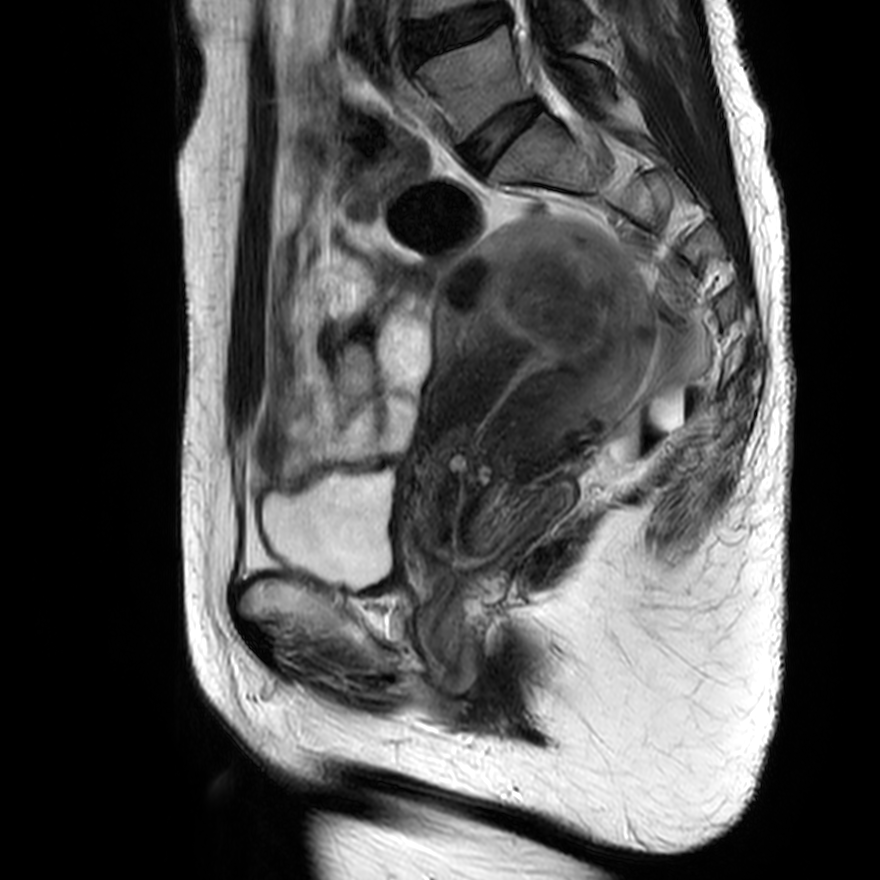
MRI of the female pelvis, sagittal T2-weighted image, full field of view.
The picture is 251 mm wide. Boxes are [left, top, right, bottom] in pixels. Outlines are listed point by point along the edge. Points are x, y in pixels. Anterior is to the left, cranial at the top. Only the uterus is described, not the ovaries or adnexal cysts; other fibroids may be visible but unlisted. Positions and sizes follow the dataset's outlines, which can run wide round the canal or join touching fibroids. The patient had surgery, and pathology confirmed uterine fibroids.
The slice passes along the endocervical canal and up the endometrial canal. Size of the uterus in this plane: 10.4 x 6.4 cm, myomas included. At least four myomas are seen. Myoma 1: 3.6 x 3.2 cm, submucosal, T2 isointense to the myometrium. Myoma 2: 1.8 x 1.1 cm, intramural/subserosal, T2 hypointense to the myometrium. Myoma 3: 4 x 4 mm, intramural. Myoma 4: 4 x 4 mm, intramural. Myoma 1 borders the endometrium but lies partly within the myometrium. There are nabothian cysts, up to 6 mm.
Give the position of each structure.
Whole uterus: outline 538,217 585,227 628,258 648,298 653,354 616,425 534,483 540,496 494,552 443,561 416,537 406,494 432,375 436,305 445,277 478,244.
The endometrium is seen at outline 492,292 516,324 558,351 575,350 586,345 607,314 605,330 592,347 531,372 504,397 477,440 479,453 476,454 470,444 474,433 535,349 529,340 514,337 493,317 490,313.
The endocervical canal occupies outline 459,475 464,489 464,496 463,504 460,509 459,524 456,534 456,539 454,541 456,542 457,545 457,555 456,555 454,554 452,545 453,509 458,497 458,476.
Myoma 1: outline 536,232 559,232 606,266 608,313 579,348 554,349 525,331 492,291 500,258.
Myoma 2 lies at outline 476,256 490,261 489,270 481,284 479,298 472,310 464,314 455,311 449,303 447,283 455,271.
Myoma 3 is seen at box [589, 420, 602, 434].
Myoma 4 occupies box [635, 327, 647, 340].
Nabothian cyst 1: box [450, 454, 466, 474].
Nabothian cyst 2 occupies box [477, 467, 490, 486].